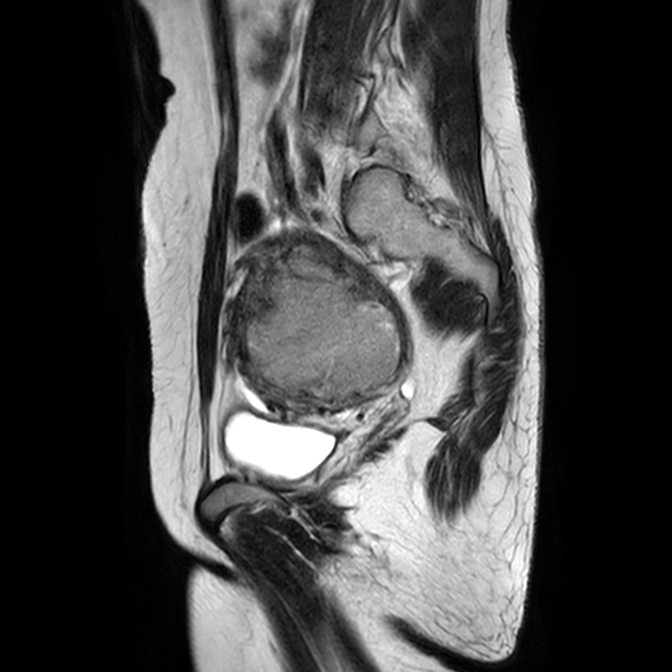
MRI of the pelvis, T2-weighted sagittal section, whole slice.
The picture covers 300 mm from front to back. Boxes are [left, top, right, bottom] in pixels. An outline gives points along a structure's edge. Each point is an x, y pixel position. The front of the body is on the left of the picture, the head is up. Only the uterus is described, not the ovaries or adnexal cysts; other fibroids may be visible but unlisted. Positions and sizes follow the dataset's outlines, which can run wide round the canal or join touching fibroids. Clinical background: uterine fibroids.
The slice passes through the lateral part of the uterus. An 82 x 63 mm myoma is seen. It is of intermediate signal on T2.
The uterus lies at box [229, 226, 413, 417].
The myoma is seen at box [243, 245, 402, 403].